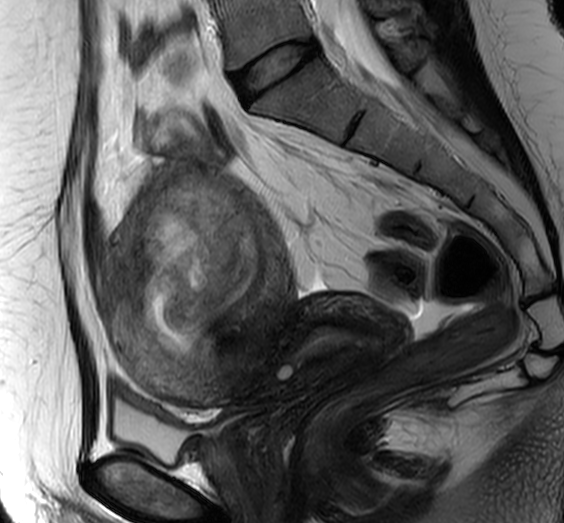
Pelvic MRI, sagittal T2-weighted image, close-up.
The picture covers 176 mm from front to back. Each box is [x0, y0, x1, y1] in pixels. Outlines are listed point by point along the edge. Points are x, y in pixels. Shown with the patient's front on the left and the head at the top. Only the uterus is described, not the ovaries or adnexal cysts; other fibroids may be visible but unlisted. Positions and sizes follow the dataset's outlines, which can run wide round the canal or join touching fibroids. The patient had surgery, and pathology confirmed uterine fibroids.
The slice passes along the endocervical canal and up the endometrial canal. At least two leiomyomas are seen. Leiomyoma 1: 4.9 x 3.7 cm, transmural (submucosal/subserosal), heterogeneous T2 signal. Leiomyoma 2: 10 x 7 mm. There are nabothian cysts, up to 6 mm.
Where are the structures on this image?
The whole uterus lies at box [100, 163, 410, 405].
The endometrium is seen at outline 156,279 165,301 166,323 170,327 177,331 189,330 210,320 196,344 185,349 176,349 160,336 151,321 146,305 147,287.
The endocervical canal lies at outline 323,328 338,328 372,338 379,341 379,346 367,349 344,344 306,358 293,370 287,363 279,367 281,362 295,353 310,334.
Leiomyoma 1: box [146, 178, 257, 330].
Leiomyoma 2 is seen at box [216, 329, 239, 353].
Nabothian cyst 1 is seen at box [277, 364, 291, 379].
Nabothian cyst 2 occupies box [356, 341, 360, 346].